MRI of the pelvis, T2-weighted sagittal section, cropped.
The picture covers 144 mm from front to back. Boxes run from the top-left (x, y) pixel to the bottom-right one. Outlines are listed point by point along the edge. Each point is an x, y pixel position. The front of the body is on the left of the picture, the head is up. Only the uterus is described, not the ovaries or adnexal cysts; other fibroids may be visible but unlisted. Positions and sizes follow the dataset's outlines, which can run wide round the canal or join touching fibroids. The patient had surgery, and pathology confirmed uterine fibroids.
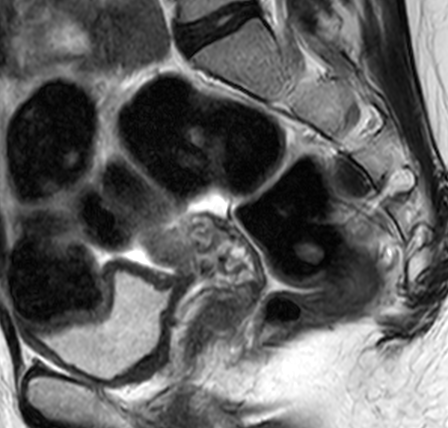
The slice passes through the lateral part of the uterus.
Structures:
- Whole uterus: outline 202,211 217,214 237,228 263,267 263,287 195,285 190,275 159,264 139,243 144,236 177,226